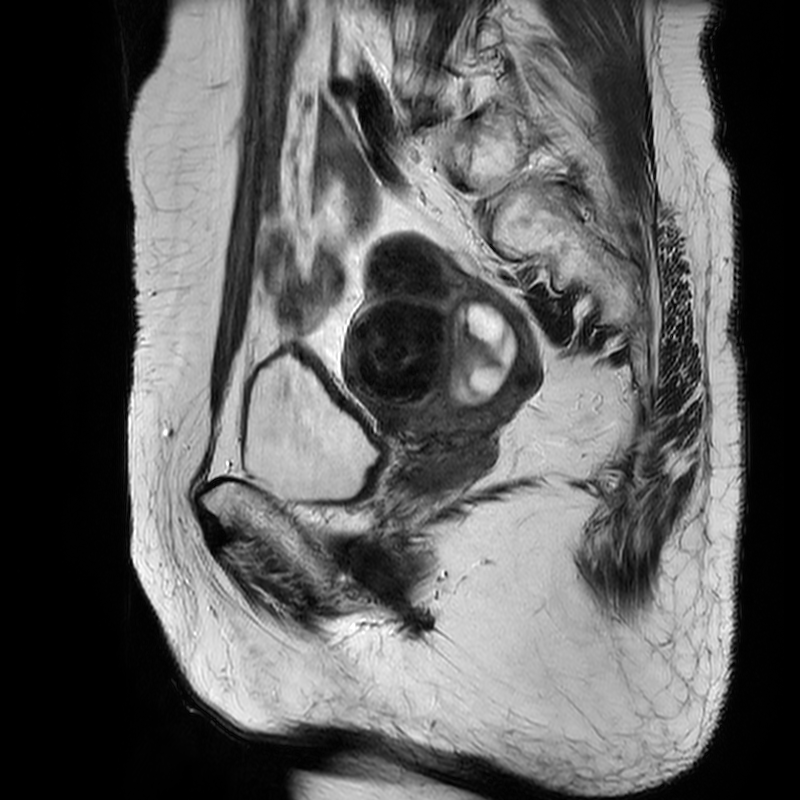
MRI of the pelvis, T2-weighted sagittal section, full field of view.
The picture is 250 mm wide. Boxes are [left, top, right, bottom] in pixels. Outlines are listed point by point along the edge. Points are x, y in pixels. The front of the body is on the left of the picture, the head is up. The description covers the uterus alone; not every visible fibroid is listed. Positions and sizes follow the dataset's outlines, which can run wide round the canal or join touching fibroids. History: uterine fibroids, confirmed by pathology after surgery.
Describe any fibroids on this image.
This slice shows at least three leiomyomas. Leiomyoma 1 at (398, 345): 33 x 29 mm, in the anterior body just above the isthmus, T2 hypointense to the myometrium. Leiomyoma 2 at (402, 264): 29 x 23 mm, intramural/subserosal, in the anterior fundus, T2 hypointense to the myometrium. Leiomyoma 3 at (527, 379): 8 x 6 mm, in the posterior body.
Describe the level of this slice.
The slice passes through the endometrial canal.
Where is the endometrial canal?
Box [451, 300, 515, 407].